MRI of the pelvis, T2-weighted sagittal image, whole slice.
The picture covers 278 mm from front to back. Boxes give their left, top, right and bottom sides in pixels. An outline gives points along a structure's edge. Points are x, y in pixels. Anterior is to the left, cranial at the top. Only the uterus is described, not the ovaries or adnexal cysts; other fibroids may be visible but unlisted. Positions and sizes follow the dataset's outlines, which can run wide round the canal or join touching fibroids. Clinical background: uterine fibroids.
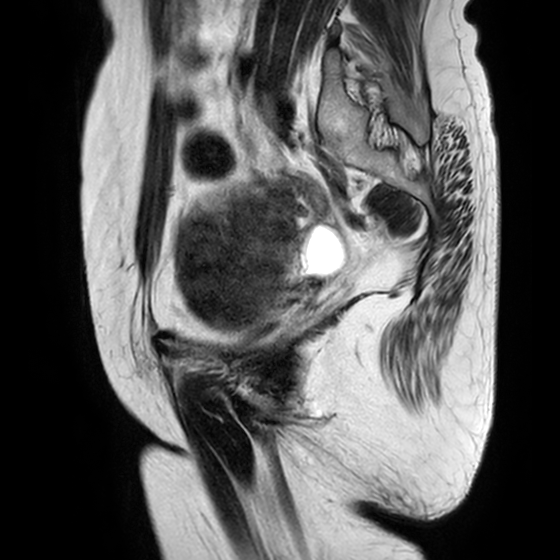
Level: through the lateral part of the uterus. At least three myomas are seen. Myoma 1 at (202, 255): 3.8 x 2.5 cm, intramural, T2 hypointense to the myometrium. Myoma 2 at (268, 219): 3.1 x 2.2 cm, intramural. Myoma 3 at (242, 311): 2.1 x 1.4 cm, intramural, T2 hypointense to the myometrium.